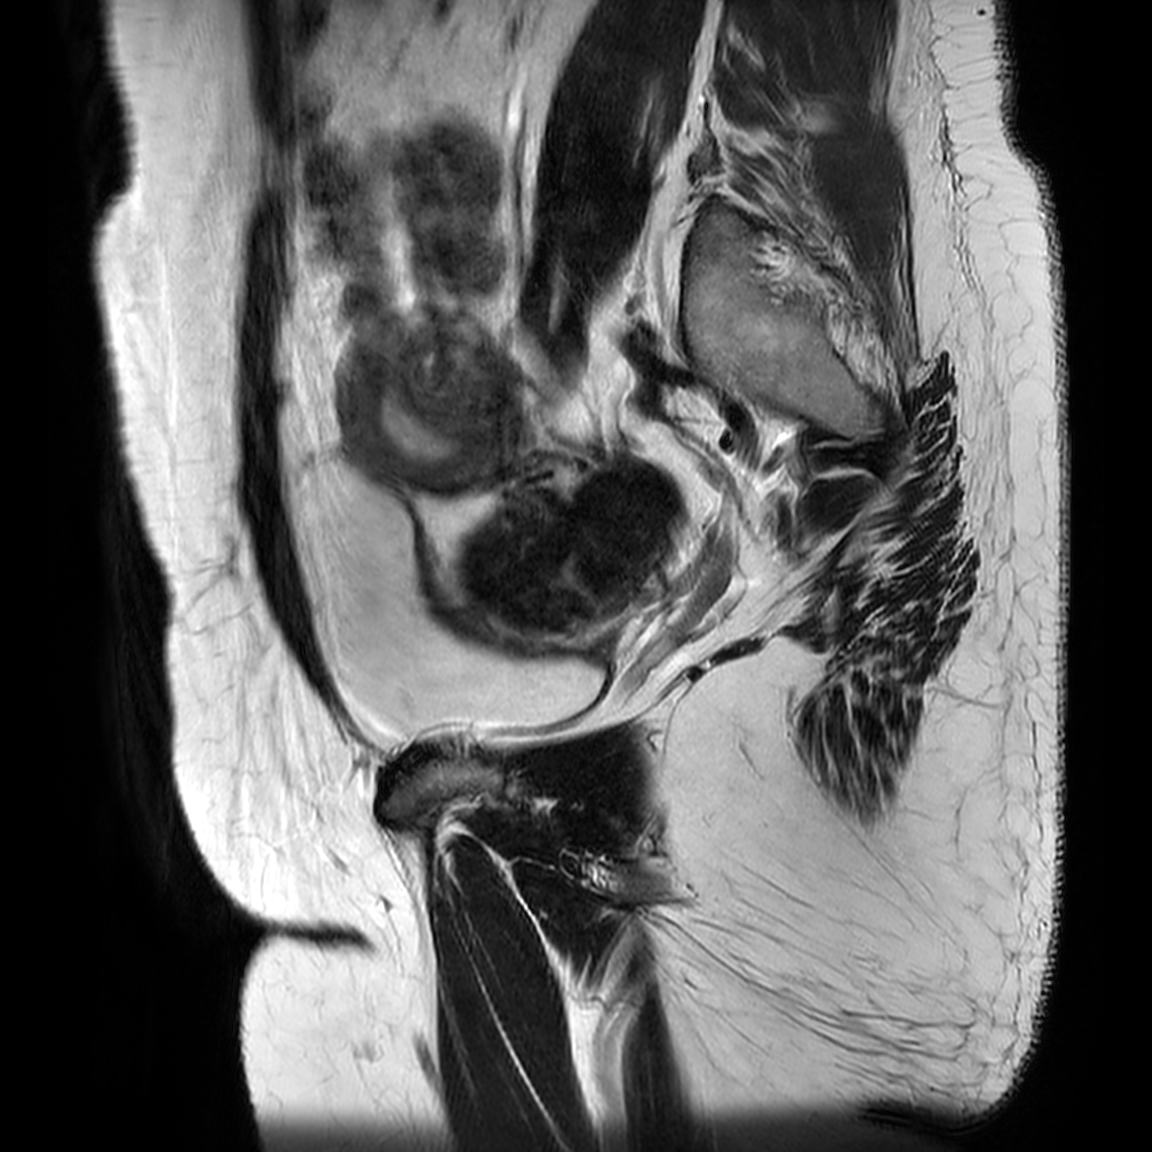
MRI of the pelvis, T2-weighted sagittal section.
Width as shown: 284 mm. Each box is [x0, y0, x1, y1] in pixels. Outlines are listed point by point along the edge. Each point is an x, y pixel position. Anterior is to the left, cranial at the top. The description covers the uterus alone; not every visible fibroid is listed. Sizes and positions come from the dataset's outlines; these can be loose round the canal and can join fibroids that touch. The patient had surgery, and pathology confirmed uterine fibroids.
Findings: The plane lies through the body of the uterus and its endometrium. This slice shows at least two fibroids. Fibroid 1 at (547, 559): 59 x 37 mm, T2 hypointense to the myometrium. Fibroid 2 at (452, 378): 28 x 20 mm, high in the posterior body, near the fundus, T2 isointense to the myometrium.
Impression: Multiple uterine fibroids, the largest 59 x 37 mm in this plane.